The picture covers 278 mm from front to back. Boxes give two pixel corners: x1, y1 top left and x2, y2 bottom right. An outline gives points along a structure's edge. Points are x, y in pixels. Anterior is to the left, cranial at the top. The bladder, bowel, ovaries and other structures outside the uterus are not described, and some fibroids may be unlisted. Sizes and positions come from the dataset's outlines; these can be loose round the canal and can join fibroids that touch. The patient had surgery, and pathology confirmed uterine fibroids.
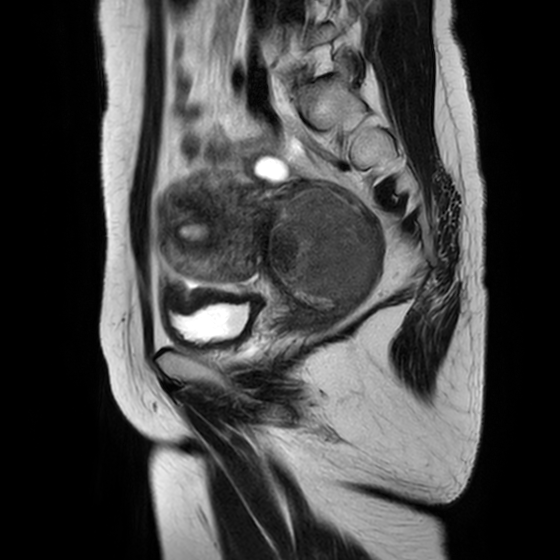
MRI of the pelvis, T2-weighted sagittal image, whole slice.
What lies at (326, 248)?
Fibroid.
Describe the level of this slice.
The plane lies through the body of the uterus and its endometrium.
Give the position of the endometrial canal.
Box x1=178 y1=224 x2=209 y2=242.
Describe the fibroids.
There is a 6.8 x 5.9 cm fibroid in the posterior uterine body.